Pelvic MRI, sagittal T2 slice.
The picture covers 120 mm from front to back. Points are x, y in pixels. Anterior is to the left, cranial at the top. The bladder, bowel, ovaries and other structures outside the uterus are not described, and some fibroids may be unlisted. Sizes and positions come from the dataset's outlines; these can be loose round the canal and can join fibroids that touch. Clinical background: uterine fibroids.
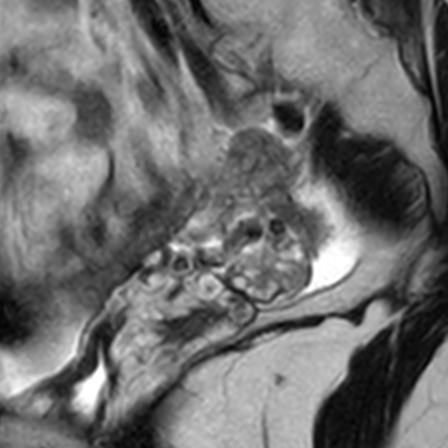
Level: through the lateral part of the uterus, away from the endometrium.
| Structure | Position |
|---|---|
| myometrium | (262, 170) |